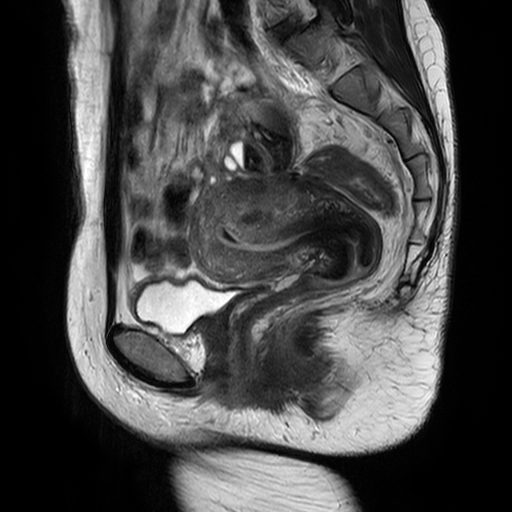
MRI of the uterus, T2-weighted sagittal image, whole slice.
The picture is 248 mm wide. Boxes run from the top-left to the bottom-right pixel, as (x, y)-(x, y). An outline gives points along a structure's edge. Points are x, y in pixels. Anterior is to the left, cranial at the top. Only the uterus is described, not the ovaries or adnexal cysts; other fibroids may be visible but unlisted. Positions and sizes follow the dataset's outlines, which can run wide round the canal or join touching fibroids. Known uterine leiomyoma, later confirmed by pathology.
Findings: This image runs through the endometrial and endocervical canals. The uterus is anteverted. There is an 11 x 8 mm intramural myoma in the posterior uterine body at (251, 218). On T2 it is hypointense relative to the myometrium. Endometrial thickness is about 4 mm here.
Impression: Intramural uterine myoma, 11 x 8 mm in this plane.